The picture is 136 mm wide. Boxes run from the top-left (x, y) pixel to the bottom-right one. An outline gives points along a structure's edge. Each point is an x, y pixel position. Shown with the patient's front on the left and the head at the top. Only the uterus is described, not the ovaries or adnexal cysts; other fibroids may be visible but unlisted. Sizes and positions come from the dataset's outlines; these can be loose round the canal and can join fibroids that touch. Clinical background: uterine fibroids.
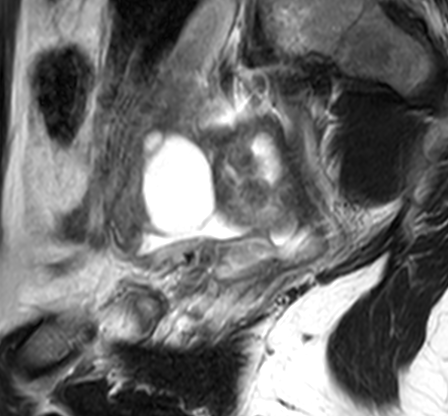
MRI of the uterus, T2-weighted sagittal section, close-up.
The slice passes through fibroid tissue at the edge of the uterus. A leiomyoma measures 3.5 x 3.0 cm. It is heterogeneous on T2, with areas of lower and higher signal.
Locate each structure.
The leiomyoma lies at box (214, 116) to (295, 227).